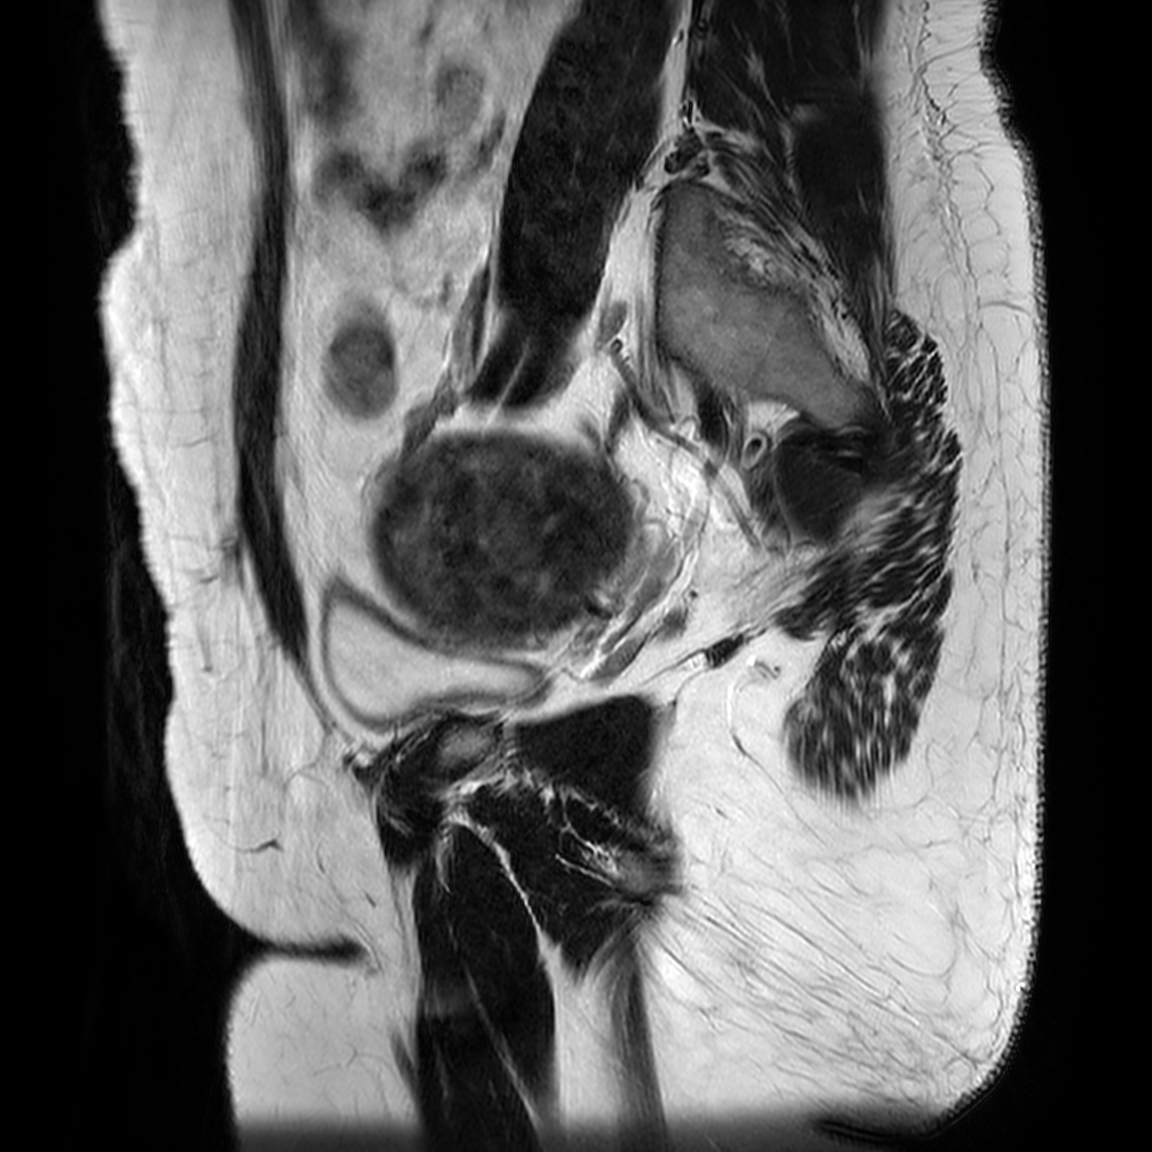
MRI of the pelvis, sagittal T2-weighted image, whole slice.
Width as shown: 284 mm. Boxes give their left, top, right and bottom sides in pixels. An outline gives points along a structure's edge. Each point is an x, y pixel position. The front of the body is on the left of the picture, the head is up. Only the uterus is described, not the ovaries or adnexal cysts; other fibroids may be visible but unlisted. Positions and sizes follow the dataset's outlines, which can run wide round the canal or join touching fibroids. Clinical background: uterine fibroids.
The slice passes through fibroid tissue at the edge of the uterus. A 65 x 54 mm myoma is seen.